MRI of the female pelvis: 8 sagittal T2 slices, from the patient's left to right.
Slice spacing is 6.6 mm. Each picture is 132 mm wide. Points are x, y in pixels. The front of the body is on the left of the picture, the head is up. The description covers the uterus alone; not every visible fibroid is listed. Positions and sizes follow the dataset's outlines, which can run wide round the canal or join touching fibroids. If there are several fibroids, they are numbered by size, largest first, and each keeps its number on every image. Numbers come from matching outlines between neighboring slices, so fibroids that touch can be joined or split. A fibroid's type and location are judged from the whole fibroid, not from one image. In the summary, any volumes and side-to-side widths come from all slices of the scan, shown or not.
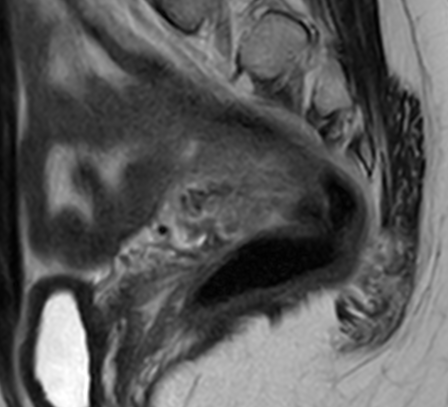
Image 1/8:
Level: through the left lateral part of the uterus, away from the endometrium. Points: myometrium (238, 187).
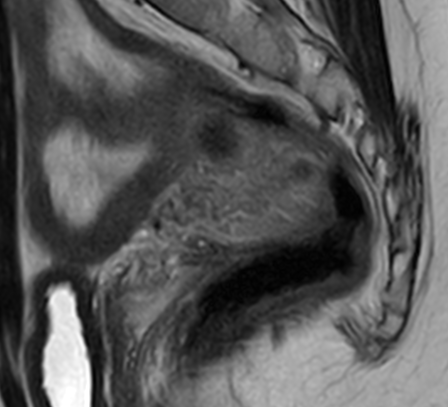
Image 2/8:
This image runs through the left lateral part of the uterus, away from the endometrium. There is a 21 x 16 mm intramural/subserosal myoma in the anterior body. On T2 it is hypointense relative to the myometrium. Points: myometrium (281, 175), myoma (212, 133).
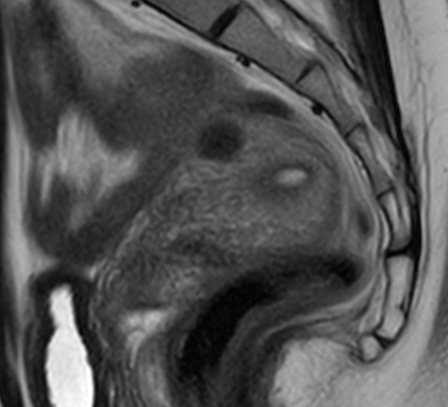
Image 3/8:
The slice passes through the myometrium, at the margin of the endometrial canal. There is a 16 x 15 mm intramural/subserosal myoma in the anterior body. It lies mostly within the myometrium and has a subserosal part. It is T2 hypointense to the myometrium. Points: myometrium (211, 221), endometrial canal (292, 175), myoma (216, 135).
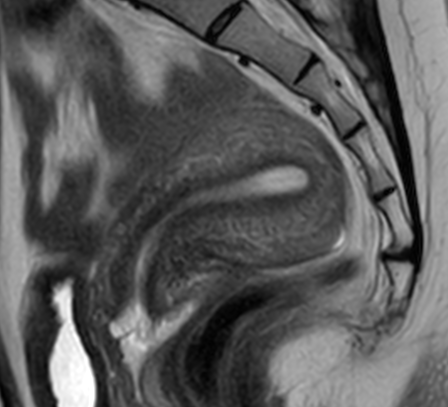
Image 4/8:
Level: through the endometrial and endocervical canals. Points: myometrium (231, 147), endometrial canal (285, 180).
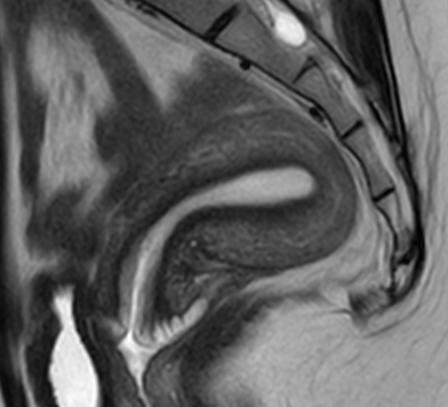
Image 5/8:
This image runs along the endocervical canal and up the endometrial canal. The uterus is 90 x 51 mm on this image. Points: myometrium (287, 234), endometrial canal (283, 184).
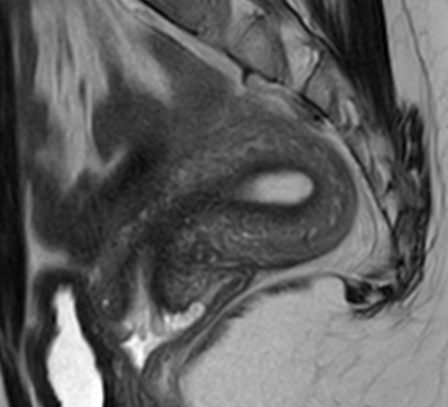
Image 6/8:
The plane lies through the endometrial and endocervical canals. Points: myometrium (192, 219), endometrial canal (278, 189), endocervical canal (145, 313).
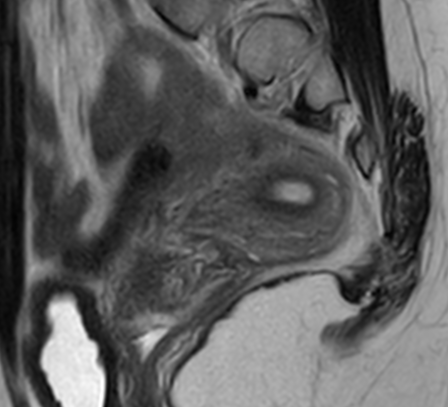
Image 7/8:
The plane lies through the endometrial canal. Points: myometrium (221, 212), endometrial canal (297, 192).
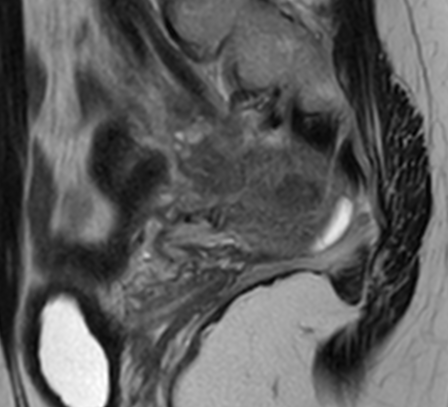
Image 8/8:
This image runs through the right lateral part of the uterus. Points: myometrium (283, 196).
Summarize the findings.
The uterus lies retroverted. With any fibroids the uterus measures about 90 x 51 x 53 mm (two sagittal diameters x width) and 120 mL. A single myoma is recorded. The myoma (image 2): 21 x 16 mm, intramural/subserosal, in the anterior body, T2 hypointense to the myometrium.